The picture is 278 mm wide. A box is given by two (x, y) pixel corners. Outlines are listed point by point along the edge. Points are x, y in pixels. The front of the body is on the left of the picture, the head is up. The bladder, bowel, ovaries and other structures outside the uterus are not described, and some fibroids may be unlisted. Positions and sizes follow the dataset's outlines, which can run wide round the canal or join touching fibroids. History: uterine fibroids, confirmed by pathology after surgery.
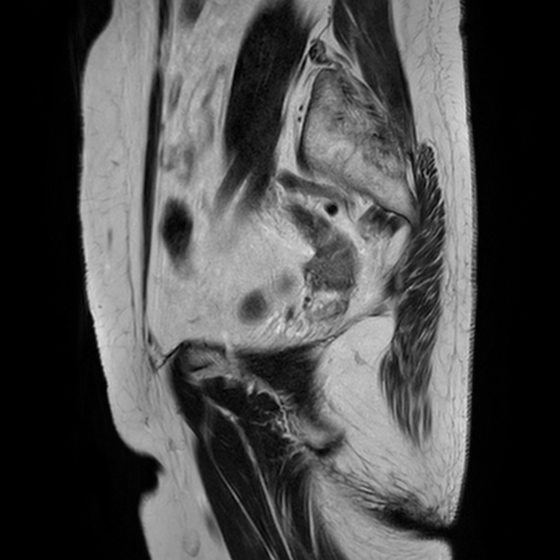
MRI of the uterus, T2-weighted sagittal image.
The slice passes through the lateral part of the uterus, away from the endometrium.
[{"name": "uterus with any fibroids", "at": "outline (339, 234) (345, 234) (352, 240) (359, 264) (356, 284) (349, 292) (312, 292) (304, 279) (304, 264) (317, 249)"}]